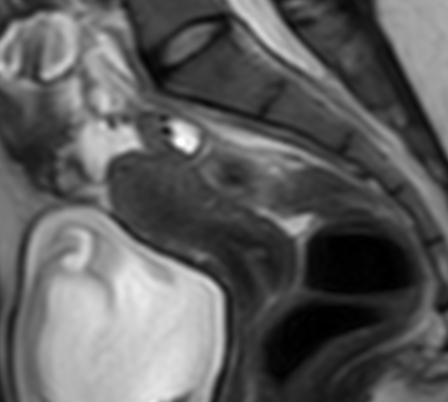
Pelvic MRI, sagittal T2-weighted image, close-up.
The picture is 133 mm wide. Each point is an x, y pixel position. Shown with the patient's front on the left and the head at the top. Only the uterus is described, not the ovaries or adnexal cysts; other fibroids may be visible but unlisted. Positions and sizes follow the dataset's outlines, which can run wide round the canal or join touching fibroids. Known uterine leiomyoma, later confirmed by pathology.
The plane lies through the endocervical canal, with the endometrium out of plane. A 4 x 3 mm leiomyoma is seen.
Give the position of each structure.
The myometrium lies at (163, 198).
The endocervical canal is seen at (249, 257).
The leiomyoma lies at (122, 168).